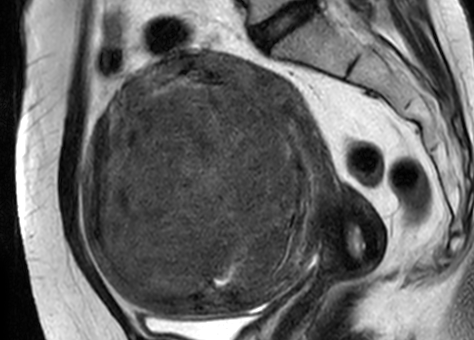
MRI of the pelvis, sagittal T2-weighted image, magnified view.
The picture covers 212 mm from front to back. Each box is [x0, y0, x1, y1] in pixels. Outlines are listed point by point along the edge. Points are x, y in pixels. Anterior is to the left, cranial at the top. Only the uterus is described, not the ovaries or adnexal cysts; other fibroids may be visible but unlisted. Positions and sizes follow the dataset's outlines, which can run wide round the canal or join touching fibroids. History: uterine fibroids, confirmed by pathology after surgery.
The plane lies through the cervix and its canal but beside the endometrium. A fibroid measures 102 x 98 mm. It is about isointense to the myometrium on T2. At least three nabothian cysts are seen, the largest 4 mm.